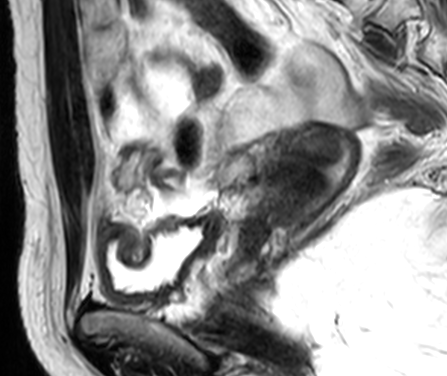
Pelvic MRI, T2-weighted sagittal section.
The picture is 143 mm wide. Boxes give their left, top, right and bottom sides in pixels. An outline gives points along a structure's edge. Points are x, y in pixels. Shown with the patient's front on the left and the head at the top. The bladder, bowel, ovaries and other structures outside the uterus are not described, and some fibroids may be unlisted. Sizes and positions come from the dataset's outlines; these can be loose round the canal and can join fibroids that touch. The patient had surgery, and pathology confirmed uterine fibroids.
This image runs through the cervix, with little or none of the uterine body in plane.
[{"name": "cervix", "at": "outline (313, 128) (343, 137) (345, 157) (339, 173) (319, 197) (299, 205) (276, 204) (261, 181) (263, 155) (278, 135)"}, {"name": "endocervical canal", "at": "box left=316, top=165, right=339, bottom=180"}]